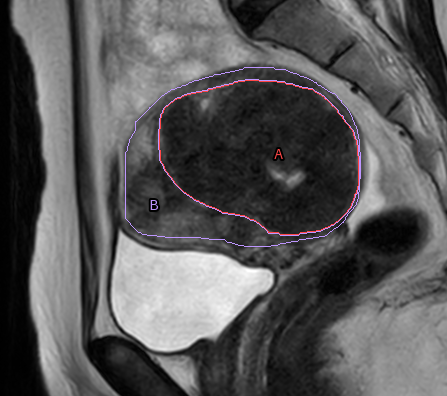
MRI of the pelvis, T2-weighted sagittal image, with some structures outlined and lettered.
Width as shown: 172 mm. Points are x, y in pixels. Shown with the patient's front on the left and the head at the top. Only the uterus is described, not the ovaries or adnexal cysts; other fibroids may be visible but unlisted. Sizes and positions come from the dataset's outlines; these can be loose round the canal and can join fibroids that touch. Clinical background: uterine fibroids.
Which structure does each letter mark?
A: fibroid
B: myometrium
This image runs through the lateral part of the uterus. A fibroid measures 81 x 59 mm. It is T2 hypointense to the myometrium.